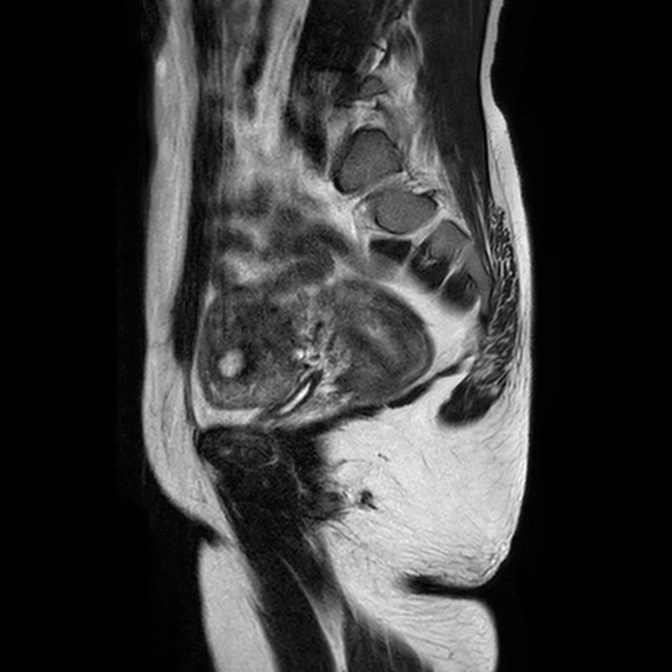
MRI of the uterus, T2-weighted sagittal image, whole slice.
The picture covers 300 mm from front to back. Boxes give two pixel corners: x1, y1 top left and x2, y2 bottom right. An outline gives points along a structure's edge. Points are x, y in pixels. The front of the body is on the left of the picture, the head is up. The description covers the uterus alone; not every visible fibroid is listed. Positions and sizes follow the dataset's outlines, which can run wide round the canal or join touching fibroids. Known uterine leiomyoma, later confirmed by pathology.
The plane lies through the uterine canal.
The uterus is seen at box x1=194 y1=259 x2=433 y2=412.
The uterine canal (part 1) is seen at outline 374,312 383,316 394,333 405,358 404,369 396,367 387,357 382,347 360,331 360,327 365,320 374,318.
The uterine canal (part 2) occupies box x1=218 y1=346 x2=243 y2=372.